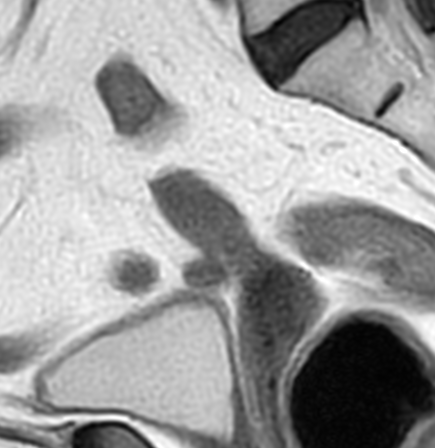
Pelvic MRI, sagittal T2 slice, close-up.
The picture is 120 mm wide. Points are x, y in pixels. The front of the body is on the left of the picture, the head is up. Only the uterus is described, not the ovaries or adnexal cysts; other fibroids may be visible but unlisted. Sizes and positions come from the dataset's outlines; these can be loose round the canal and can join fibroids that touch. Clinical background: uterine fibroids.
The slice passes through the myometrium beside the endometrial canal.
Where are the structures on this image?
Cervical stroma: (273, 293).